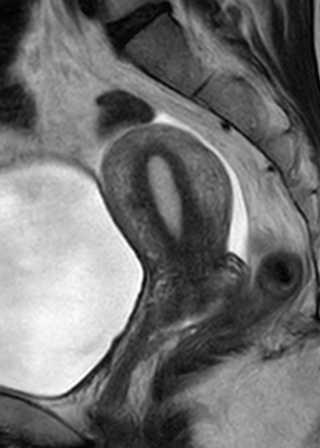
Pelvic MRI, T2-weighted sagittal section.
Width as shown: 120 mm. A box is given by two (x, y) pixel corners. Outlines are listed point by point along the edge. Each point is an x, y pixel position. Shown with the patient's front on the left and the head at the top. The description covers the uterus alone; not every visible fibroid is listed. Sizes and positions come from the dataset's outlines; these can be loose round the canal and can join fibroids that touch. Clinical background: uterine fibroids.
Level: through the endometrial canal. Endometrial thickness is about 8 mm here.
The uterus occupies outline (156, 123) (190, 131) (214, 152) (233, 191) (215, 309) (162, 327) (149, 272) (112, 209) (104, 178) (104, 157) (118, 137).
The endometrium lies at outline (153, 157) (160, 157) (167, 163) (181, 197) (181, 235) (179, 239) (154, 202) (149, 177) (149, 161).